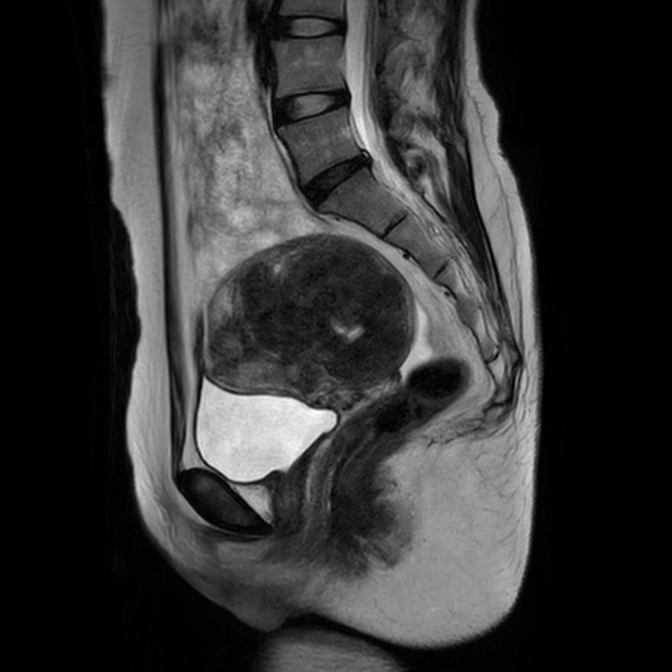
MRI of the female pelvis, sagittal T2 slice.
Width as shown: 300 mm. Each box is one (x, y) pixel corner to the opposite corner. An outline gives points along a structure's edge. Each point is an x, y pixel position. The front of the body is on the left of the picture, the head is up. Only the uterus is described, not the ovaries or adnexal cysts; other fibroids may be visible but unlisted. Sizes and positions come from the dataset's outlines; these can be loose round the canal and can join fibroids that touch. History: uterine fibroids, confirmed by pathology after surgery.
The plane lies through the lateral part of the uterus, away from the endometrium. A myoma measures 8.1 x 5.9 cm. It is T2 hypointense to the myometrium.
Whole uterus: outline 311,237 346,238 364,245 400,272 411,310 407,355 380,382 333,391 220,379 209,367 209,309 217,283 248,256.
Myoma: outline 312,248 370,256 404,291 409,338 402,357 387,372 358,380 332,379 318,367 268,350 243,325 238,307 242,272 259,261.